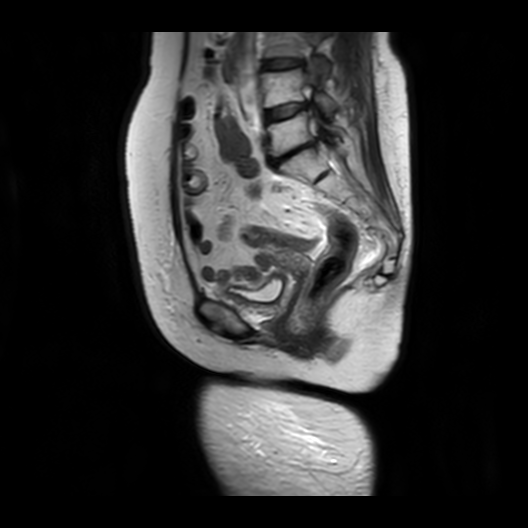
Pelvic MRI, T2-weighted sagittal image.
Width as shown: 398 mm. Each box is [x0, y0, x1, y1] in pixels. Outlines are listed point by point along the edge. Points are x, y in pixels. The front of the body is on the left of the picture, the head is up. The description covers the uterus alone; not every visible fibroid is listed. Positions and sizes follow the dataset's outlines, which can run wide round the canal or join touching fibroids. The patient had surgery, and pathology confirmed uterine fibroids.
Level: through the lateral part of the uterus.
The uterus with any fibroids lies at outline 266,245 271,245 278,249 288,248 305,256 309,262 308,272 305,276 299,277 290,269 280,266 270,255 262,252 263,247.